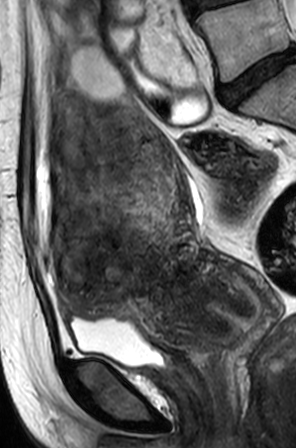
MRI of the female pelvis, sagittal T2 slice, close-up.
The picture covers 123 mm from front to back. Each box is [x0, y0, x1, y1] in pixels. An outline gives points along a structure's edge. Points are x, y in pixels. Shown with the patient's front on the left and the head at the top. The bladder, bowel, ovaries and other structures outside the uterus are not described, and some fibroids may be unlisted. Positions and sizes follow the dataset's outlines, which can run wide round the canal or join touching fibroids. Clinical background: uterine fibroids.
This image runs through the cervix and its canal but beside the endometrium. A 3.0 x 2.5 cm fibroid is seen.
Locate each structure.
The uterus is seen at outline 61,88 124,105 148,118 172,145 202,237 238,261 234,279 254,305 253,317 232,345 207,344 164,327 146,301 92,309 59,292 51,260 51,136 55,91.
Endocervical canal: outline 212,305 245,318 247,321 245,327 242,330 234,330 226,320 209,308.
The fibroid occupies outline 82,242 105,243 123,256 128,277 114,296 85,298 66,291 59,271 61,258 70,247.